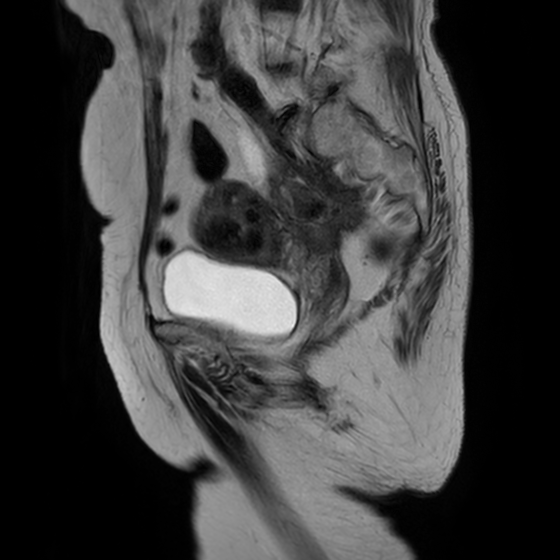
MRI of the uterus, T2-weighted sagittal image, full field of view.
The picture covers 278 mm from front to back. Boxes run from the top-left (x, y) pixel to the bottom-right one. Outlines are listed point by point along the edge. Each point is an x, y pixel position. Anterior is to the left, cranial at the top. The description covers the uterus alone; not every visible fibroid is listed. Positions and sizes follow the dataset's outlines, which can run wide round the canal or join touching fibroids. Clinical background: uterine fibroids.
The slice passes through the lateral part of the uterus, away from the endometrium. At least five leiomyomas are seen. Leiomyoma 1: 2.3 x 1.9 cm, intramural, T2 hypointense to the myometrium. Leiomyoma 2: 1.4 x 1.3 cm, intramural. Leiomyoma 3: 1.4 x 0.9 cm, T2 hypointense to the myometrium. Leiomyoma 4: 8 x 7 mm, intramural. Leiomyoma 5: 7 x 5 mm.
The uterus with any fibroids is seen at box (188, 180) to (281, 266).
Leiomyoma 1: box (199, 216) to (242, 252).
Leiomyoma 2 is seen at box (223, 184) to (246, 208).
Leiomyoma 3 occupies box (245, 229) to (261, 255).
Leiomyoma 4 occupies box (246, 209) to (260, 223).
Leiomyoma 5 occupies box (249, 197) to (261, 208).